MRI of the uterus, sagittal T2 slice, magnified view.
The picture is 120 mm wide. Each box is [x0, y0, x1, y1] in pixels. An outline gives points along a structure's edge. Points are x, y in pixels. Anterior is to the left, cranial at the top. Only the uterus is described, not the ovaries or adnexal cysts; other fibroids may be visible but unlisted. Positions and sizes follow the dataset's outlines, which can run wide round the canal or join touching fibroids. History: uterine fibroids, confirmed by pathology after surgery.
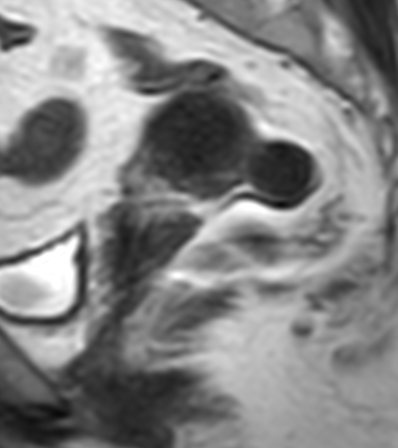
This image runs through the lateral part of the uterus. An intramural/subserosal leiomyoma at (279, 171) measures 1.9 x 1.8 cm. It is hypointense to the myometrium on T2.